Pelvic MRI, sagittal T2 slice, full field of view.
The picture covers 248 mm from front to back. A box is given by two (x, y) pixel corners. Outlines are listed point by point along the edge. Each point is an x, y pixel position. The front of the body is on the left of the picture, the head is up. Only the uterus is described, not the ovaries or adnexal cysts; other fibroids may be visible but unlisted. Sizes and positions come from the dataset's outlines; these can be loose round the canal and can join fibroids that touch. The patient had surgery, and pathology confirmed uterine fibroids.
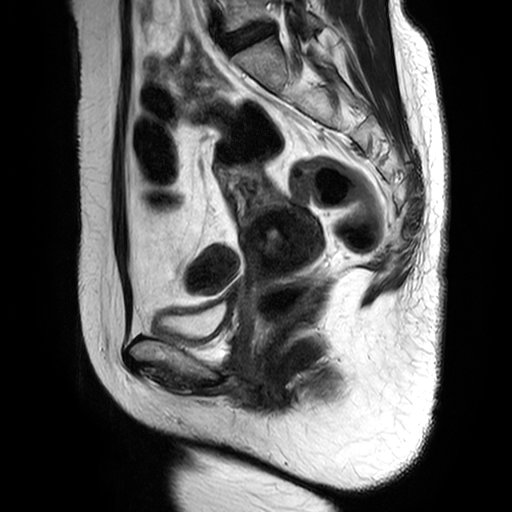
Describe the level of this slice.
This image runs through the cervix and its canal but beside the endometrium.
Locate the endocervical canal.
Box (262, 227)-(283, 256).